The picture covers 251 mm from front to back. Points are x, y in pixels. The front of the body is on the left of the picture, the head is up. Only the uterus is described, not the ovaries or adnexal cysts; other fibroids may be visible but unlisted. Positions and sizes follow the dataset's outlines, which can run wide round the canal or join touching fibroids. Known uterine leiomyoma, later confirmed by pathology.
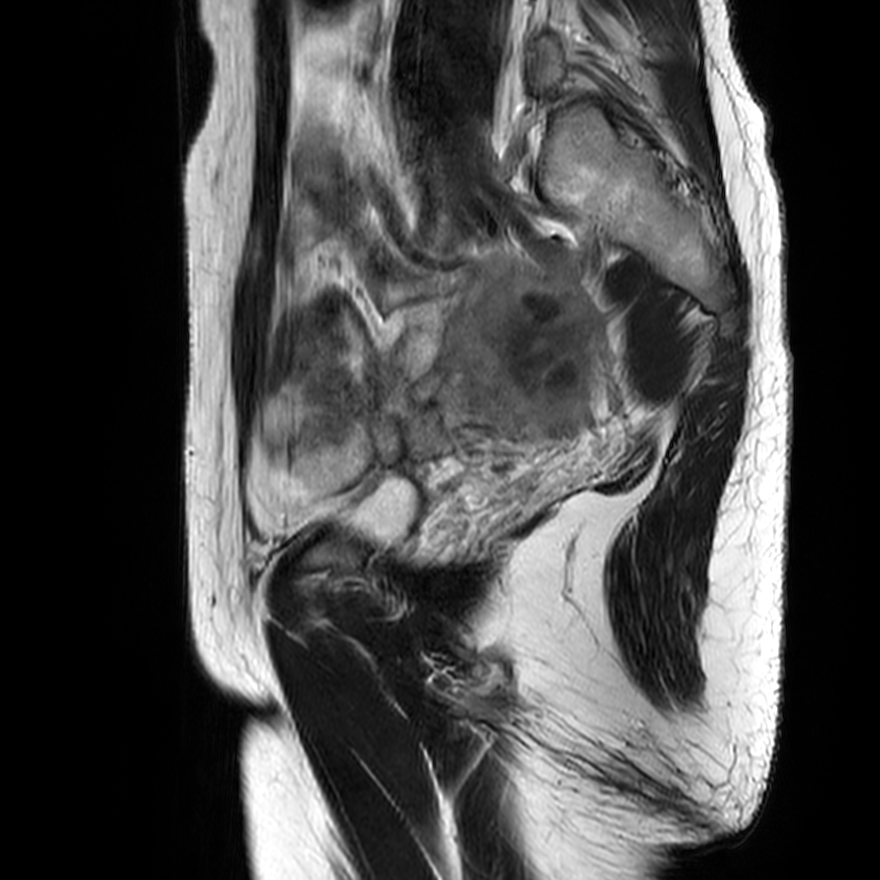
MRI of the female pelvis, T2-weighted sagittal image, whole slice.
This image runs through the lateral part of the uterus. Two fibroids are recorded on this image. Fibroid 1 at (565, 378): 11 x 10 mm, intramural. Fibroid 2 at (544, 308): 12 x 8 mm, intramural. Both are hypointense to the myometrium on T2.